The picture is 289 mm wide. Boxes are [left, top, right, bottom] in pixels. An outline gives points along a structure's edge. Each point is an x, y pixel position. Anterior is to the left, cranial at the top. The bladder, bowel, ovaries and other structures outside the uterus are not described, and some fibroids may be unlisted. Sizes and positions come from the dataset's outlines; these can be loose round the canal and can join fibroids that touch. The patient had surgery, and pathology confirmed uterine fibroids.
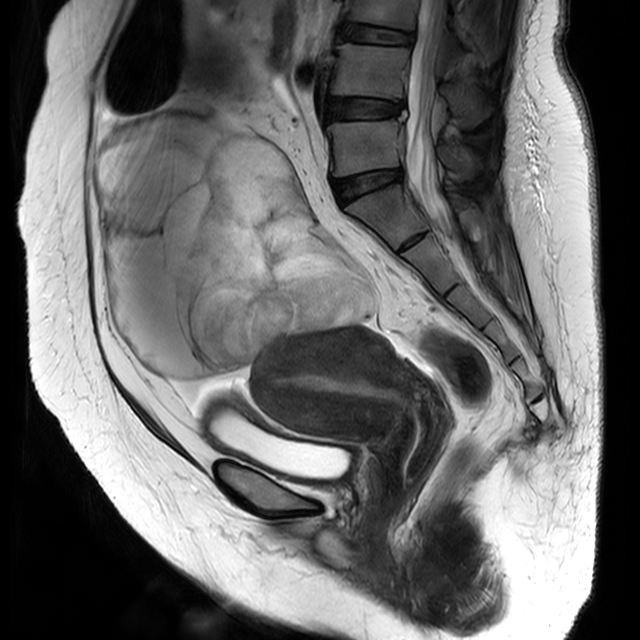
MRI of the pelvis, sagittal T2-weighted image.
The plane lies through the endometrial and endocervical canals. The uterus lies anteverted. In this plane the uterus measures 91 x 59 mm. Endometrial thickness is about 6 mm here. At least three nabothian cysts are seen, the largest 4 mm.
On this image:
- Uterus: outline 353,325 386,338 397,355 428,381 440,409 437,442 422,469 400,489 392,485 364,441 289,429 270,417 250,392 254,360 272,342
- Endometrial and endocervical canal: outline 310,374 334,376 347,381 375,385 381,389 400,392 409,398 418,411 421,426 418,443 406,467 407,485 404,487 402,465 404,453 414,435 413,416 401,403 393,400 312,389 292,382 271,380 299,379
- Nabothian cyst 1: box [415, 392, 420, 400]
- Nabothian cyst 2: box [407, 478, 411, 483]
- Nabothian cyst 3: box [418, 404, 422, 408]